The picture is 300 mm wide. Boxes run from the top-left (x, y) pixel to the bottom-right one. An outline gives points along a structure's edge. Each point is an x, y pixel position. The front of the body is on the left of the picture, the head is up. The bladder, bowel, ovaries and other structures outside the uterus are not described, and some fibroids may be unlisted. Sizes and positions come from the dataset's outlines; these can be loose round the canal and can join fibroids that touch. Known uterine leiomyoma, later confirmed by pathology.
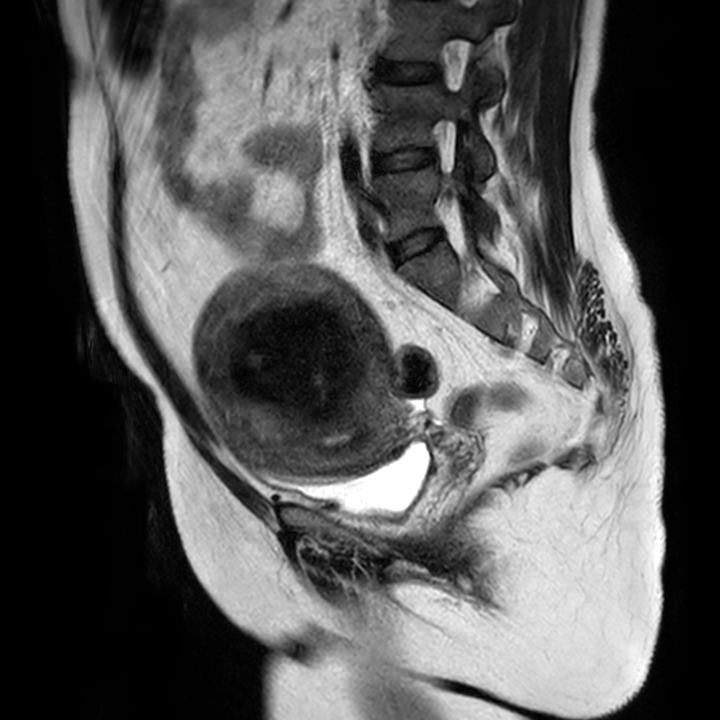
MRI of the uterus, T2-weighted sagittal image.
The slice passes through the edge of the endometrial canal. A fibroid in the posterior uterine body measures 61 x 55 mm. It is T2 hypointense to the myometrium.
[{"name": "uterus with any fibroids", "at": "box (192, 264) to (402, 476)"}, {"name": "endometrial canal", "at": "box (323, 435) to (349, 444)"}, {"name": "fibroid", "at": "box (227, 293) to (367, 427)"}]